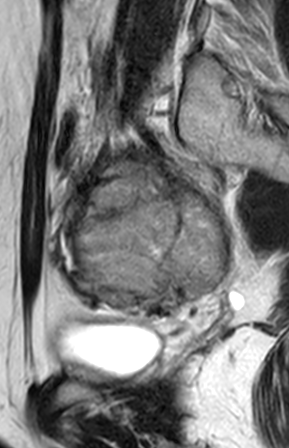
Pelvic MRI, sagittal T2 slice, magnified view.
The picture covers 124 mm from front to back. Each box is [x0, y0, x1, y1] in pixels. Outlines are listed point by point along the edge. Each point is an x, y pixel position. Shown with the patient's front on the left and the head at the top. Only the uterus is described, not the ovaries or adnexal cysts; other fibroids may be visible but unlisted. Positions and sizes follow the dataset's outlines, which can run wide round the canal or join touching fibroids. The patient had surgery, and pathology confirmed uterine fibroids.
This image runs through the lateral part of the uterus. An intramural/subserosal myoma measures 70 x 63 mm. It bulges the serosal contour. It is of intermediate signal on T2.
[{"name": "uterus", "at": "outline 133,147 204,185 230,222 222,280 208,293 168,309 121,308 90,299 62,252 61,221 81,183 108,155"}, {"name": "myoma", "at": "outline 121,161 147,165 156,178 198,193 211,203 226,234 228,258 224,277 208,293 168,309 121,308 100,300 82,278 76,261 78,230 100,174"}]